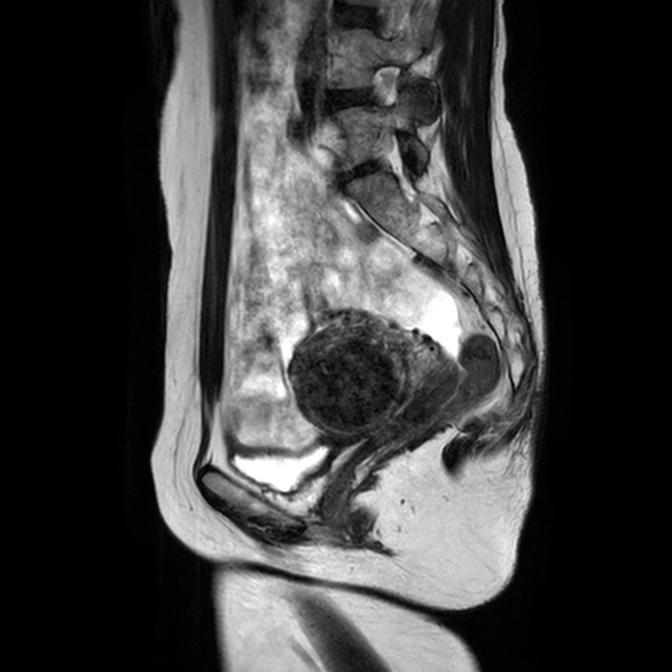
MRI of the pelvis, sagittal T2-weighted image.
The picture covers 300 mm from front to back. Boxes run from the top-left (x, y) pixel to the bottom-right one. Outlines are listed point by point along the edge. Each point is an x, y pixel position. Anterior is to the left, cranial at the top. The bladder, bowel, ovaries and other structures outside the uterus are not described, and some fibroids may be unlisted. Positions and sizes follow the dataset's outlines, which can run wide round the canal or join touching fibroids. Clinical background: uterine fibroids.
Findings: The slice passes through the lateral part of the uterus, away from the endometrium. A 42 x 38 mm intramural fibroid is seen. It lies within the myometrium and reaches the serosal surface. It is hypointense to the myometrium on T2.
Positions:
- Whole uterus: outline 339,309 392,319 404,328 412,349 405,402 363,433 338,435 311,422 290,379 299,342 321,313
- Fibroid: outline 348,342 373,345 392,362 396,373 396,389 389,404 381,415 364,426 343,427 328,422 307,397 309,374 317,359
Impression: Intramural uterine fibroid, 42 x 38 mm in this plane.